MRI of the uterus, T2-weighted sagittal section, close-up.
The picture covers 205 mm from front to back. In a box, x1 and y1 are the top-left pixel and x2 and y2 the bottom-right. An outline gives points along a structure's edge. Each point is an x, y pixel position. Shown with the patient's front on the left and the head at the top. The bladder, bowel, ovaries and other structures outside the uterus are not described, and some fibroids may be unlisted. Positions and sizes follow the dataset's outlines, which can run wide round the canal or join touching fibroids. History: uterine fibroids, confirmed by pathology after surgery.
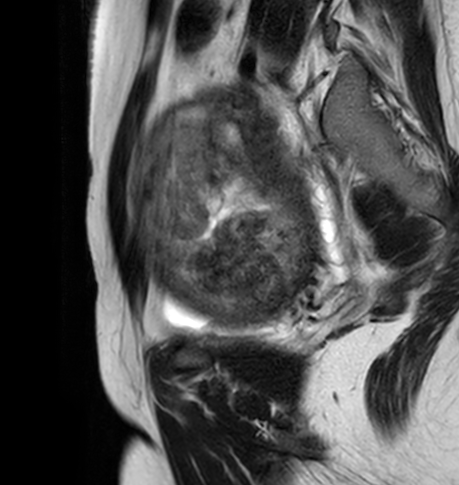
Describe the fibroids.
A 96 x 60 mm leiomyoma is seen. It has heterogeneous T2 signal.
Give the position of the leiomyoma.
Box x1=144 y1=107 x2=302 y2=307.
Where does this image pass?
Level: through the lateral part of the uterus.